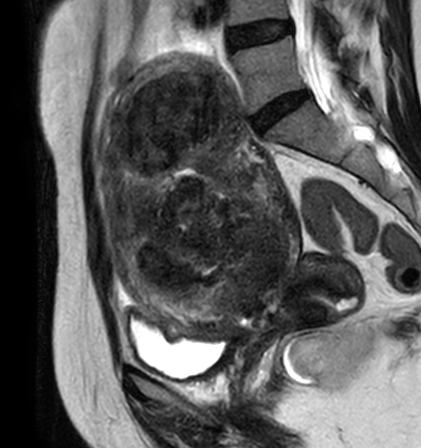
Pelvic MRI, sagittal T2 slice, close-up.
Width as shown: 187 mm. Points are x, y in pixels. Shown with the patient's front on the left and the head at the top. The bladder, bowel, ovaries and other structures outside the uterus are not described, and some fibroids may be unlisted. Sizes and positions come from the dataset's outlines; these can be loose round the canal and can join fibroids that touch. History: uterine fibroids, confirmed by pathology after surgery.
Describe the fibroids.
This slice shows at least two fibroids. Fibroid 1 at (197, 236): 7.2 x 5.2 cm. Fibroid 2 at (166, 116): 5.4 x 3.7 cm, in the posterior body. Both are T2 hypointense to the myometrium.
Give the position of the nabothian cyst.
(343, 304).
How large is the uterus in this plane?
The uterus is 14.3 x 9.9 cm on this image, fibroids included.
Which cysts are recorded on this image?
A 10 mm nabothian cyst is seen.